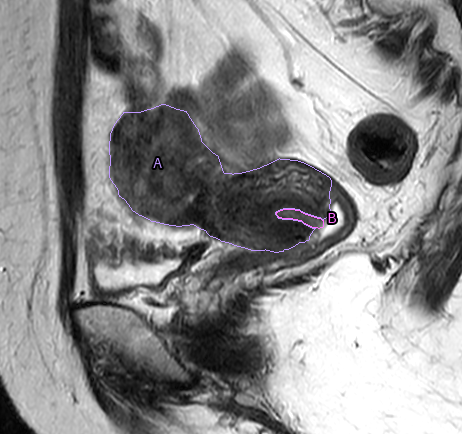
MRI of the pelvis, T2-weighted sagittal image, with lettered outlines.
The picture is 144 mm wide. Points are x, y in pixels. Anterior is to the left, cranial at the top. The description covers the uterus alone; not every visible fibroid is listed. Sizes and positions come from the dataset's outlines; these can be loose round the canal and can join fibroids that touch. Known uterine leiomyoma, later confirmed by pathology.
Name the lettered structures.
A: myometrium and cervical stroma
B: endocervical canal
The slice passes through the cervix and its canal but beside the endometrium.